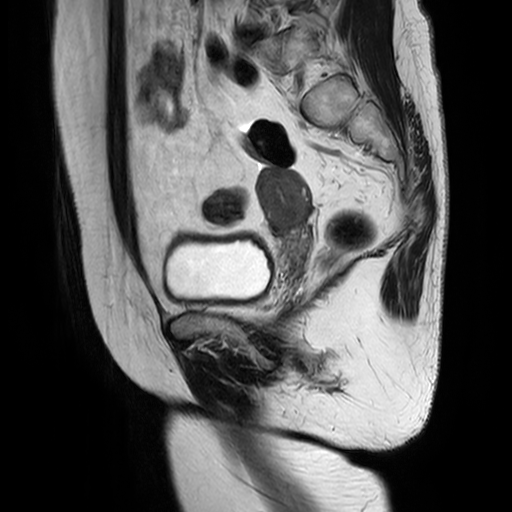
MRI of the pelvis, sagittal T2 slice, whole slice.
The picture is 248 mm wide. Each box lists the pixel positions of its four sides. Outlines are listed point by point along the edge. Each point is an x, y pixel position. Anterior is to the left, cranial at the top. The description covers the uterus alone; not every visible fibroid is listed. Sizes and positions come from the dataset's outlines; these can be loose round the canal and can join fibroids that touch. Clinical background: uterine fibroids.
This image runs through the myometrium, at the margin of the endometrial canal.
The uterus with any fibroids occupies box left=256, top=168, right=312, bottom=235.
The endometrium lies at outline (277, 188) (279, 188) (279, 190) (281, 193) (281, 195) (282, 196) (282, 197) (284, 199) (285, 202) (284, 202) (282, 200) (280, 195) (278, 193) (278, 192) (277, 191).